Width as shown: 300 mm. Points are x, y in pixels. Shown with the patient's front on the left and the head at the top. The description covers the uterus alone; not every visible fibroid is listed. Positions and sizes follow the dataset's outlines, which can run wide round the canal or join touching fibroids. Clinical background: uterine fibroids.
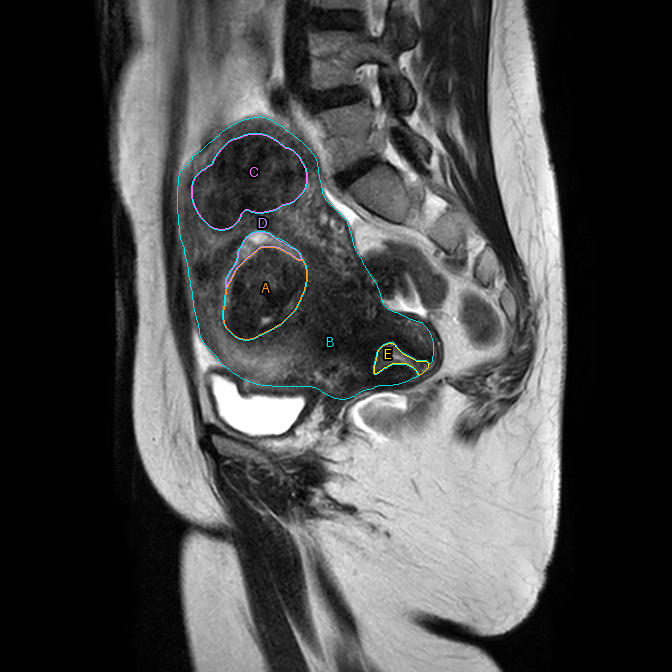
MRI of the uterus, T2-weighted sagittal section, with lettered outlines.
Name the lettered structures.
A: leiomyoma 2
B: myometrium and cervical stroma
C: leiomyoma 1
D: endometrial canal
E: endocervical canal
The plane lies along the endocervical canal and up the endometrial canal. At least two leiomyomas are seen. Leiomyoma 1 at (254, 172): 53 x 38 mm, in the posterior uterine body, T2 hypointense to the myometrium. Leiomyoma 2 at (266, 288): 46 x 32 mm, in the anterior uterine body, heterogeneous T2 signal.